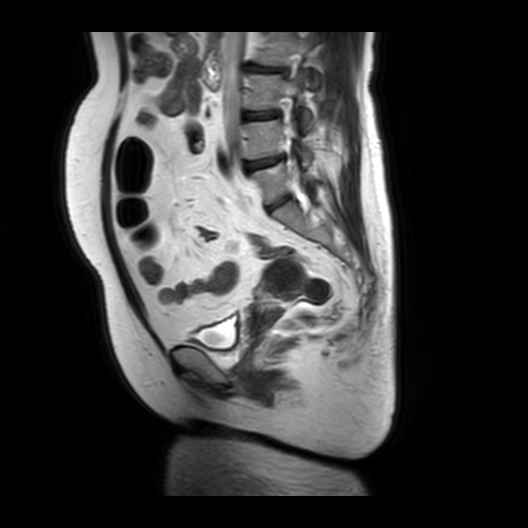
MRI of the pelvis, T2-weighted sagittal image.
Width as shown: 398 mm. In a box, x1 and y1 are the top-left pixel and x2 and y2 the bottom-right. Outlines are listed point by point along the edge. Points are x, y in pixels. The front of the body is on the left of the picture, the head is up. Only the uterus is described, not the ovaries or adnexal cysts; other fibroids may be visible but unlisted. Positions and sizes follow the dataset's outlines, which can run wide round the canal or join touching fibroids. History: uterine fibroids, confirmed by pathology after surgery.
The plane lies through the lateral part of the uterus, away from the endometrium. There is a 1.9 x 1.8 cm intramural/subserosal fibroid. It is T2 hypointense to the myometrium.
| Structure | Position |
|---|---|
| uterus | outline 278,257 294,260 309,278 322,278 327,281 331,287 330,295 321,302 308,302 302,298 289,302 258,299 253,294 253,289 260,281 261,271 270,261 |
| fibroid | outline 314,279 323,280 327,284 328,293 324,299 311,300 306,295 305,284 309,280 |